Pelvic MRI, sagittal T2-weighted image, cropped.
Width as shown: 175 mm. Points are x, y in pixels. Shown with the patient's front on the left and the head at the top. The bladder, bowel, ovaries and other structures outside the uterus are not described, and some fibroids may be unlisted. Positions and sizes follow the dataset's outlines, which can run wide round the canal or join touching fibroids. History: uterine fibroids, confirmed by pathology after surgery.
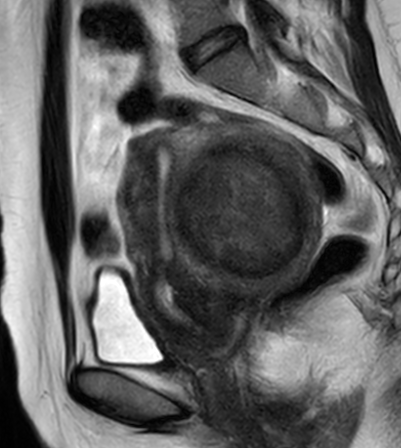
The plane lies through the endometrial canal. There is a 6.0 x 5.7 cm intramural fibroid in the posterior body. It lies 4 mm from the endometrium. It is about isointense to the myometrium on T2. Endometrial thickness is about 4 mm here.
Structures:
- Myometrium: (192, 281)
- Endometrial canal: (166, 244)
- Endocervical canal: (165, 302)
- Fibroid: (241, 210)